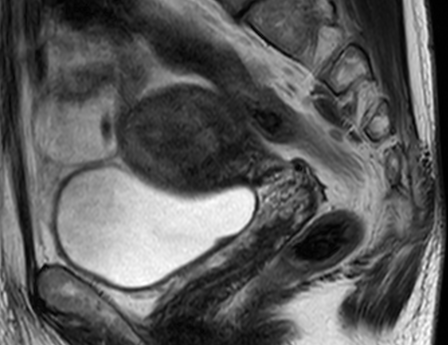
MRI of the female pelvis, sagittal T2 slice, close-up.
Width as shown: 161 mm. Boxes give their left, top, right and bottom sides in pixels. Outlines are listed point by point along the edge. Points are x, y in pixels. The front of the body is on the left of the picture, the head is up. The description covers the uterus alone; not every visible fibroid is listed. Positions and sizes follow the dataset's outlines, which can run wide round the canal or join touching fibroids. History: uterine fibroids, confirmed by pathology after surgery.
The plane lies through the myometrium, at the margin of the endometrial canal.
[{"name": "uterus", "at": "outline (182, 86) (218, 94) (246, 120) (261, 143) (250, 169) (191, 188) (153, 183) (125, 163) (120, 124) (147, 98)"}, {"name": "endometrial canal", "at": "box left=149, top=132, right=160, bottom=136"}]